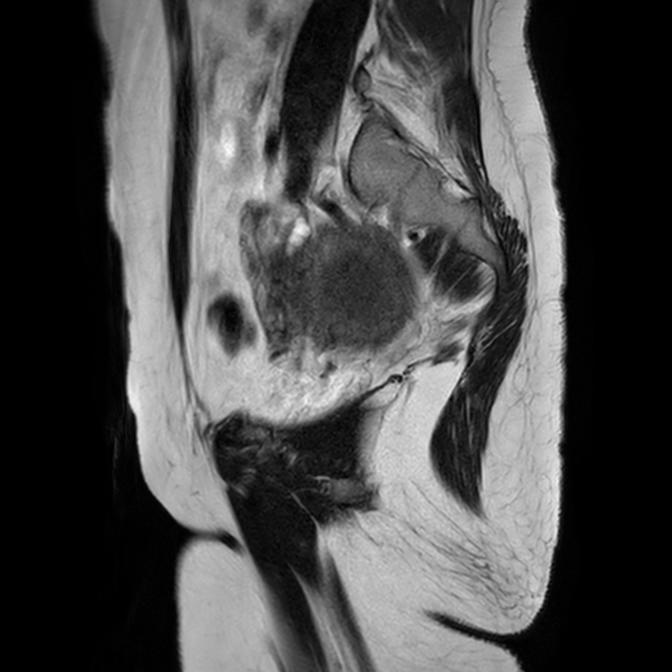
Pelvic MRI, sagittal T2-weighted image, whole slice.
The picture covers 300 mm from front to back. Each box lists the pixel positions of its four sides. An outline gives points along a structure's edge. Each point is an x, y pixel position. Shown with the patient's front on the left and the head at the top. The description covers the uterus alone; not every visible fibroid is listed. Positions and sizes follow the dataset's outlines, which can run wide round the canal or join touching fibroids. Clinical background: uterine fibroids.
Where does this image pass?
Level: through the lateral part of the uterus, away from the endometrium.
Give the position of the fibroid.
Box left=326, top=254, right=380, bottom=312.
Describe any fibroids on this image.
There is a 2.9 x 2.2 cm fibroid at (354, 282). This slice cuts it off-center. On T2 it is hypointense relative to the myometrium.